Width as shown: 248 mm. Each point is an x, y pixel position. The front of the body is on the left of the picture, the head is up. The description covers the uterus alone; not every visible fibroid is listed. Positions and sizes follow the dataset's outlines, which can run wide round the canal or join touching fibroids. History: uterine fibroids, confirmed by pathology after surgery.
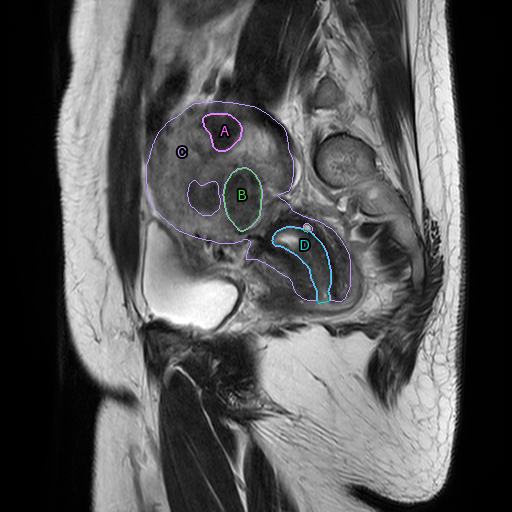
MRI of the uterus, T2-weighted sagittal image, with some structures outlined and lettered.
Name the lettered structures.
A: fibroid 2
B: fibroid 1
C: myometrium and cervical stroma
D: endometrial and endocervical canal
This image runs along the endocervical canal and up the endometrial canal. At least three fibroids are seen. Fibroid 1 at (242, 195): 3.1 x 1.9 cm, in the posterior uterine body. Fibroid 2 at (225, 131): 2.1 x 1.8 cm, intramural, in the posterior fundus. Fibroid 3 at (205, 199): 1.9 x 1.6 cm, intramural. All are T2 hypointense to the myometrium. There is a nabothian cyst of 5 mm.